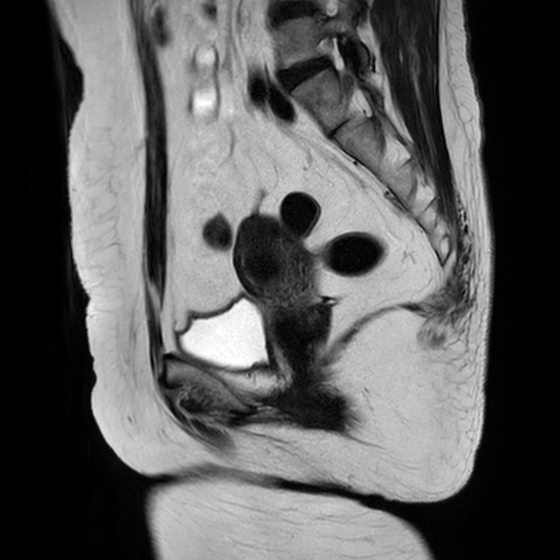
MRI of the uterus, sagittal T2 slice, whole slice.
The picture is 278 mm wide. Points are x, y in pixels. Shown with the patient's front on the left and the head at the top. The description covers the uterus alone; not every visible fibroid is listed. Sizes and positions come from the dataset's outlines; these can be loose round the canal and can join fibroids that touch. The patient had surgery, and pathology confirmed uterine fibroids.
The plane lies through the myometrium beside the endometrial canal. An intramural fibroid measures 2.0 x 1.6 cm. It is hypointense to the myometrium on T2.
Myometrium: (296, 273).
The fibroid is seen at (262, 263).